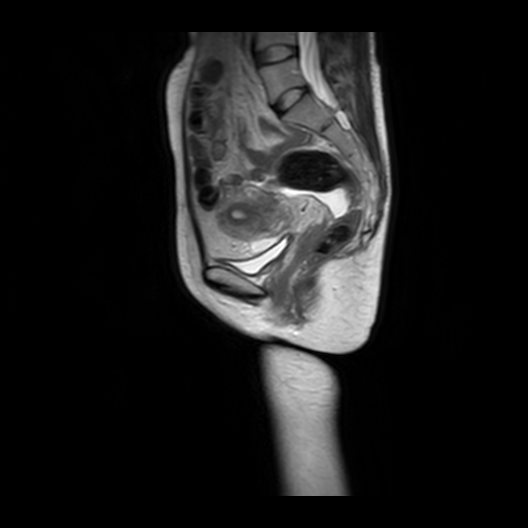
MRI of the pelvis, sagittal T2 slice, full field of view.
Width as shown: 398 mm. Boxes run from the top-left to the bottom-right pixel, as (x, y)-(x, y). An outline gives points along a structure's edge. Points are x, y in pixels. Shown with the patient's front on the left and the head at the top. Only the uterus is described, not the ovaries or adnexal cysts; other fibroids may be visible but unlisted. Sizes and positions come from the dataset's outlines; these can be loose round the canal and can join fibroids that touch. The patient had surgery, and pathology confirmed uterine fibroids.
The plane lies through the body of the uterus and its endometrium.
The whole uterus lies at box (217, 187)-(292, 240).
The endometrium occupies box (231, 210)-(246, 217).